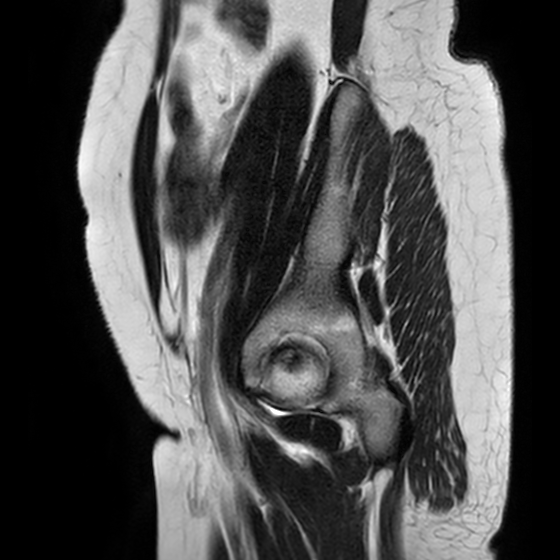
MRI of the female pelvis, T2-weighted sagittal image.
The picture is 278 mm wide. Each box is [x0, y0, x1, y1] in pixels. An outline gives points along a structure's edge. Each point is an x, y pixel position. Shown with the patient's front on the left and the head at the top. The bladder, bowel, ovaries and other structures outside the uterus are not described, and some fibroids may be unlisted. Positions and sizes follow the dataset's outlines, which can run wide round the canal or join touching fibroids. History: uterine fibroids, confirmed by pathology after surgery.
The slice passes through fibroid tissue at the edge of the uterus. A 3.7 x 2.3 cm leiomyoma is seen. It is larger on neighboring slices. It is T2 hypointense to the myometrium.
The leiomyoma occupies box [170, 167, 212, 239].